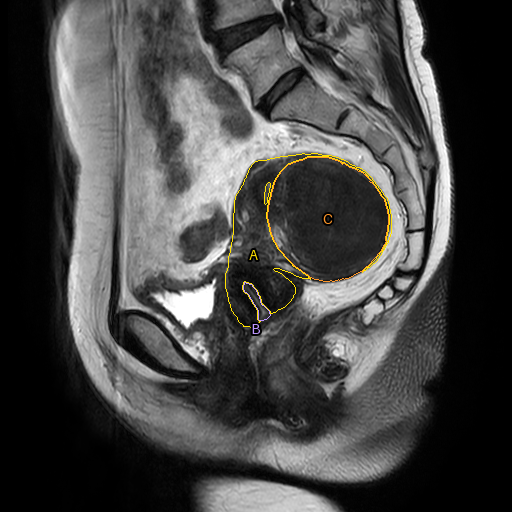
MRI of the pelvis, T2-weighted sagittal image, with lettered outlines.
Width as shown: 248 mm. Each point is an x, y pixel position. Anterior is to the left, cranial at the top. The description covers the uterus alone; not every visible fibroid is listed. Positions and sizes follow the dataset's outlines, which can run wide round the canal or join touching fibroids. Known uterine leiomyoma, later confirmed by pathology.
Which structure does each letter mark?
A: myometrium and cervical stroma
B: endocervical canal
C: leiomyoma
Level: through the endocervical canal and the edge of the endometrial canal. There is a 6.3 x 5.6 cm leiomyoma in the posterior uterine body.